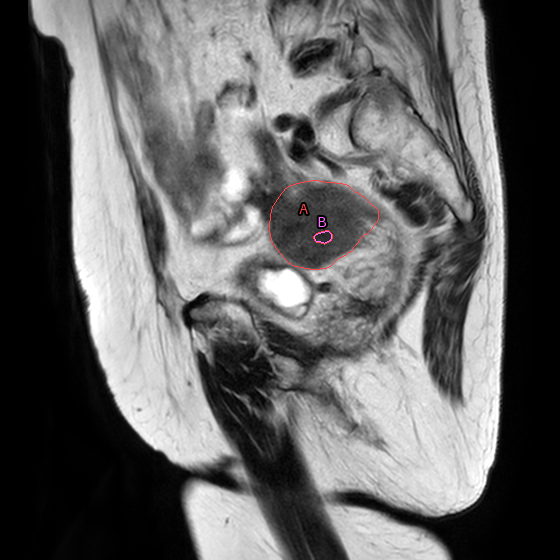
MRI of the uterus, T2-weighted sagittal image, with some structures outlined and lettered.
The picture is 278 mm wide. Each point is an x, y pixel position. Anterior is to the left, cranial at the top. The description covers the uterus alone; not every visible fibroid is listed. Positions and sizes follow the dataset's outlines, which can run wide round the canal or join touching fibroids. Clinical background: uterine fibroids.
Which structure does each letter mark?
A: myometrium
B: fibroid
Level: through the lateral part of the uterus, away from the endometrium. A fibroid at (323, 237) measures 9 x 6 mm.